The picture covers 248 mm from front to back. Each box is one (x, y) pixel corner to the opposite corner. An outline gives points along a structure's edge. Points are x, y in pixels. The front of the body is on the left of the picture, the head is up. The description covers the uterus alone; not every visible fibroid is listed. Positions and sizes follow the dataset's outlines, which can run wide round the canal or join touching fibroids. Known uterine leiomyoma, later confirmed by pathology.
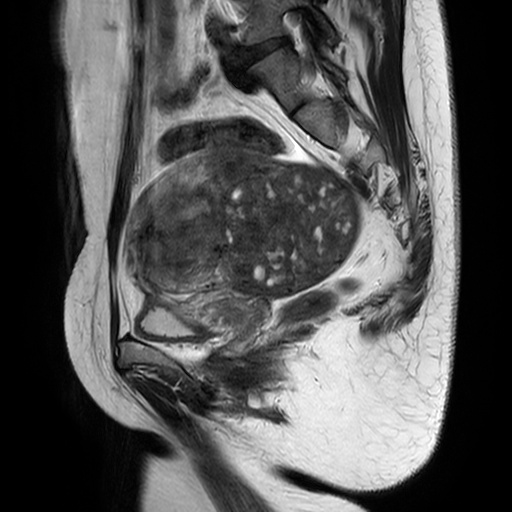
Pelvic MRI, sagittal T2-weighted image.
The slice passes through the endometrial canal. A 7.1 x 6.4 cm subserosal leiomyoma is seen off the posterior body and fundus. It is mostly exophytic. It is T2 isointense to the myometrium.
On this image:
- Whole uterus (part 1): outline 223,149 256,154 291,169 306,167 329,174 351,198 356,216 352,247 341,265 317,283 282,295 261,295 239,287 162,291 138,283 127,266 127,247 129,217 140,195 181,161
- Whole uterus (part 2): outline 226,299 239,299 253,307 253,312 237,327 231,328 205,307 206,303 213,300
- Endometrium: box (185, 201) to (209, 218)
- Leiomyoma: outline 297,167 329,174 351,198 356,216 351,250 339,267 300,290 261,295 237,287 225,263 227,203 240,184